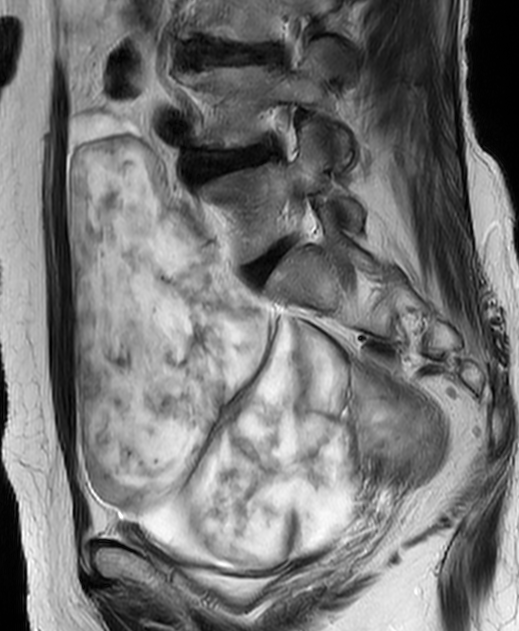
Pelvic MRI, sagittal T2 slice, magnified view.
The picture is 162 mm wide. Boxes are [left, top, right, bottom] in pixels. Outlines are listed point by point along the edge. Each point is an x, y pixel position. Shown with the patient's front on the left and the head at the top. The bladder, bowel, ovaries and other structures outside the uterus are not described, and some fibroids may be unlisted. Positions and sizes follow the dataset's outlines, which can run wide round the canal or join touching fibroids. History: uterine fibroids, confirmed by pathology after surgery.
The plane lies through a fibroid, away from the endometrium. A 159 x 96 mm fibroid is seen. It is heterogeneous on T2, with areas of lower and higher signal.
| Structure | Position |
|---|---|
| fibroid | box [69, 111, 453, 564] |